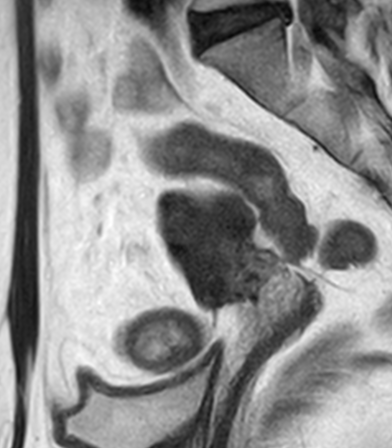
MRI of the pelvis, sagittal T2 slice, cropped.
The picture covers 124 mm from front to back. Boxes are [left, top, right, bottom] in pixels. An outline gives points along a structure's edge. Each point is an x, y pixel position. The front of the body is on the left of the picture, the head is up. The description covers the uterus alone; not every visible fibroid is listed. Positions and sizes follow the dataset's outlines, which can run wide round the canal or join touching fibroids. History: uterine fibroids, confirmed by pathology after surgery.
The plane lies through the lateral part of the uterus.
The uterus with any fibroids occupies outline 175,190 232,193 250,211 254,242 280,260 255,305 246,300 206,311 196,303 157,232 158,198.